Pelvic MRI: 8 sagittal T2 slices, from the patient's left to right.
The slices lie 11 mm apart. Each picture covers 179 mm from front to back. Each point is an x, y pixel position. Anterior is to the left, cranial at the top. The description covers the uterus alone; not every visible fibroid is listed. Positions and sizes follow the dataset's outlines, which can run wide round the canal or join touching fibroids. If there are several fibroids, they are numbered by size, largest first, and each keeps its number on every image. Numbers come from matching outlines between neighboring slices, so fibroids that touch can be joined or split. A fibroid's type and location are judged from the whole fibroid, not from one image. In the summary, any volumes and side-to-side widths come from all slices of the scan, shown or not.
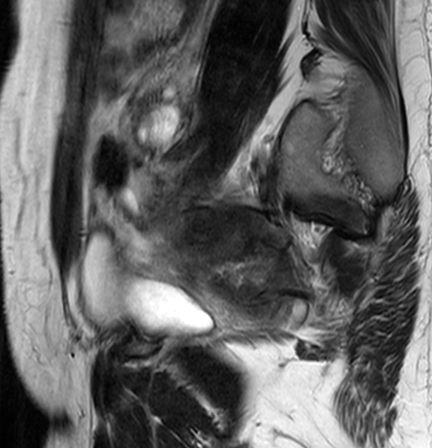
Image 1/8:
The slice passes through a fibroid, away from the endometrium. One myoma is recorded on this image. Myoma 1 at (238, 257): 5.2 x 3.7 cm, intramural/subserosal, in the left lateral body. Myoma 1 is larger on neighboring slices.
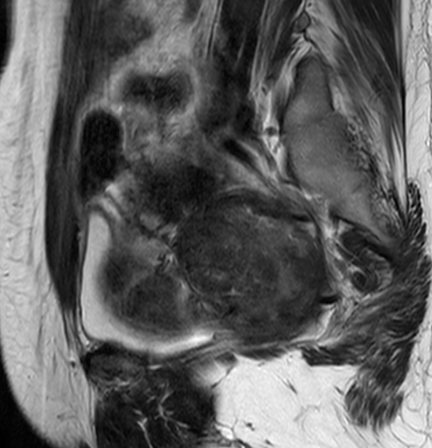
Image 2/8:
This image runs through the left lateral part of the uterus. At least three myomas are seen. Myoma 1 at (244, 255): 6.4 x 5.2 cm, intramural/subserosal, in the left lateral uterine body. Myoma 2 at (141, 292): 4.0 x 2.6 cm, in the anterior uterine body. Myoma 3 at (167, 194): 3.5 x 2.3 cm, in the posterior uterine body, T2 hypointense to the myometrium.
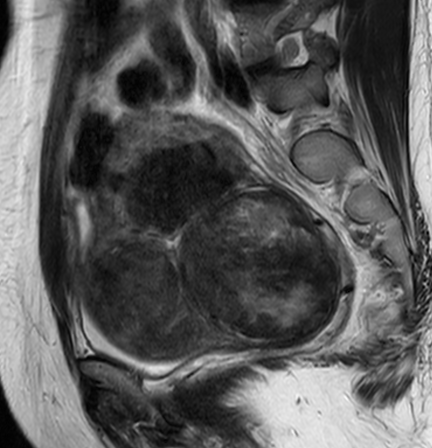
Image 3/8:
The slice passes through the left lateral part of the uterus, away from the endometrium. This slice shows at least four myomas. Myoma 1 at (254, 263): 7.0 x 6.0 cm, intramural/subserosal, in the left lateral uterine body, heterogeneous T2 signal. Myoma 2 at (132, 293): 5.8 x 4.1 cm, intramural/subserosal, in the anterior uterine body. Myoma 3 at (167, 185): 4.7 x 3.6 cm, in the posterior body, T2 hypointense to the myometrium. Myoma 5 at (116, 180): 10 x 8 mm, high in the anterior body, near the fundus.
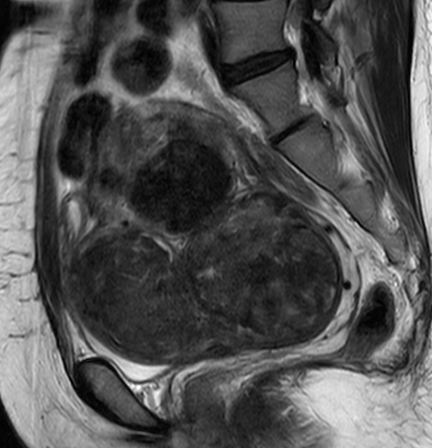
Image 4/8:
The plane lies through the left lateral part of the uterus. This slice shows at least four myomas. Myoma 1 at (257, 262): 6.6 x 5.4 cm, intramural/subserosal, in the left lateral body. Myoma 2 at (131, 284): 5.9 x 4.4 cm, intramural/subserosal, in the anterior uterine body. Myoma 3 at (184, 179): 4.5 x 3.6 cm, in the posterior body, T2 hypointense to the myometrium. Myoma 5 at (109, 177): 1.1 x 0.9 cm, in the anterior body just below the fundus, T2 hypointense to the myometrium.
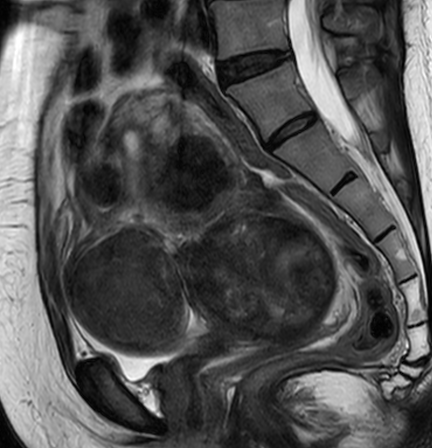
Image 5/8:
Level: through the endometrial canal. At least four myomas are seen. Myoma 1 at (264, 274): 6.3 x 5.1 cm, intramural/subserosal, in the left lateral body. Myoma 2 at (125, 286): 5.2 x 4.5 cm, intramural/subserosal, in the anterior body. Myoma 3 at (192, 175): 3.4 x 2.7 cm, in the posterior body, T2 hypointense to the myometrium. Myoma 5 at (99, 181): 1.9 x 1.7 cm, high in the anterior body, near the fundus, T2 hypointense to the myometrium. Myoma 1 bulges the serosal contour.
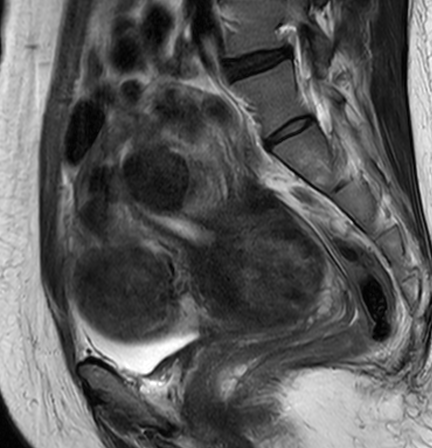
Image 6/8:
The plane lies through the body of the uterus and its endometrium. This slice shows at least six myomas. Myoma 1 at (275, 274): 4.7 x 3.8 cm, intramural/subserosal, in the left lateral body. Myoma 2 at (126, 292): 4.9 x 4.2 cm, intramural/subserosal, in the anterior uterine body. Myoma 3 at (157, 177): 3.1 x 2.8 cm, in the posterior body, T2 hypointense to the myometrium. Myoma 4 at (177, 109): 2.5 x 1.7 cm, intramural, in the posterior fundus, T2 hypointense to the myometrium. Myoma 5 at (95, 213): 2.8 x 1.5 cm, high in the anterior body, near the fundus, T2 hypointense to the myometrium. Myoma 6 at (215, 106): 1.5 x 1.1 cm, intramural, in the posterior body just below the fundus, T2 hypointense to the myometrium.
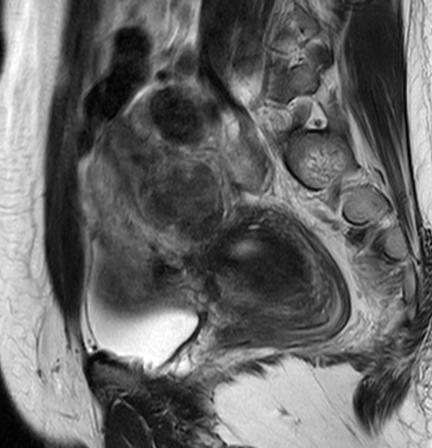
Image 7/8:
This image runs through the body of the uterus and its endometrium. Four myomas are recorded on this image. Myoma 2 at (119, 286): 2.1 x 1.4 cm, in the anterior uterine body. Myoma 3 at (179, 193): 3.7 x 3.2 cm, in the posterior body. Myoma 4 at (177, 117): 2.6 x 2.0 cm, intramural, in the posterior fundus, T2 hypointense to the myometrium. Myoma 6 at (212, 110): 1.0 x 0.7 cm, intramural, in the posterior body just below the fundus, T2 hypointense to the myometrium.
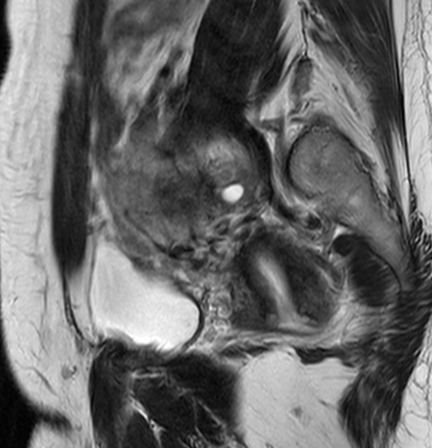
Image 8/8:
The slice passes through the cervix and its canal but beside the endometrium. One myoma is recorded on this image. Myoma 3 at (188, 194): 2.7 x 2.5 cm, in the posterior uterine body, T2 hypointense to the myometrium.
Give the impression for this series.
Uterine size with any fibroids: about 12.2 x 7.3 x 9.3 cm, 580 mL. There are at least seven myomas. Myoma 1, the largest (image 3): 7.0 x 6.0 x 7.2 cm, intramural/subserosal, in the left lateral uterine body, heterogeneous T2 signal. Myoma 2 (image 4): 5.9 x 4.4 x 6.0 cm, intramural/subserosal, in the anterior uterine body. Myoma 3 (image 3): 4.7 x 3.6 cm, in the posterior body, T2 hypointense to the myometrium. Total myoma volume is about 323 mL.